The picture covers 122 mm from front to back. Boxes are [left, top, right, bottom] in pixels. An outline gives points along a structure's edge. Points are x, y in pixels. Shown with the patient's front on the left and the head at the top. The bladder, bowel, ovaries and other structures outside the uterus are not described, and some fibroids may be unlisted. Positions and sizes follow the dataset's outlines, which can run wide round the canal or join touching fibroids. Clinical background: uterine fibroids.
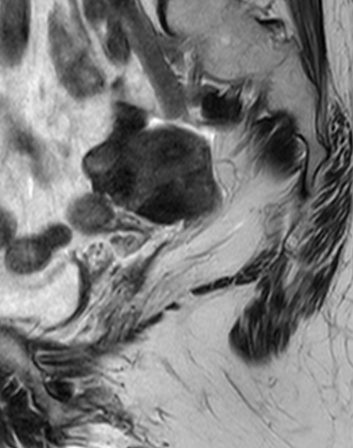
MRI of the uterus, T2-weighted sagittal image, close-up.
The slice passes through the edge of the endometrial canal. At least two myomas are seen. Myoma 1: 19 x 14 mm, in the posterior body just above the isthmus. Myoma 2: 13 x 11 mm, intramural/subserosal. Both are hypointense to the myometrium on T2.
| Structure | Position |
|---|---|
| uterus | outline 154,127 181,127 202,139 213,192 207,211 183,220 146,221 111,199 99,185 120,164 123,143 |
| endometrial canal | box [166, 145, 185, 156] |
| myoma 1 | outline 161,185 171,185 174,193 192,211 185,217 171,218 169,221 143,217 139,213 139,207 153,197 |
| myoma 2 | outline 118,168 130,169 134,174 134,186 126,196 115,197 108,193 99,182 108,172 |